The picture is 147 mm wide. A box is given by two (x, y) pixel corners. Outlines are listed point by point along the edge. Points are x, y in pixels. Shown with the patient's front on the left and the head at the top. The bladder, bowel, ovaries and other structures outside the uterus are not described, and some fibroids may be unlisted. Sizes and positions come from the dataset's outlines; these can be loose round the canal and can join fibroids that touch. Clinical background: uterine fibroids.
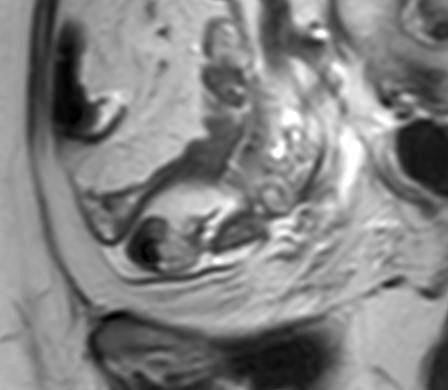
MRI of the uterus, T2-weighted sagittal image.
The slice passes through the lateral part of the uterus.
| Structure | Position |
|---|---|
| uterus | box (214, 214)-(268, 249) |